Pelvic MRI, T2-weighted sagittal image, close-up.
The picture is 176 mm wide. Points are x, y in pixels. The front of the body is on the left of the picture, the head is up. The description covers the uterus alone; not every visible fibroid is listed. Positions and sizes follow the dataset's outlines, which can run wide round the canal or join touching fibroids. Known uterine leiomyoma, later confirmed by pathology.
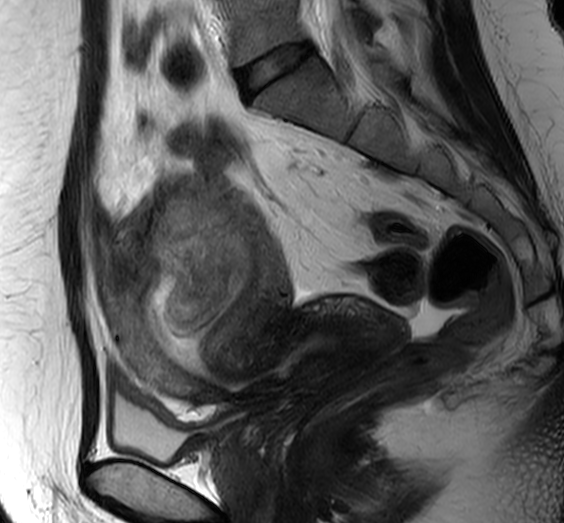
The slice passes through the body of the uterus and its endometrium. A 42 x 32 mm submucosal myoma is seen. It is larger on neighboring slices. It has intermediate T2 signal.
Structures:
- Myometrium: (260, 330)
- Endometrial canal: (183, 349)
- Myoma: (206, 252)